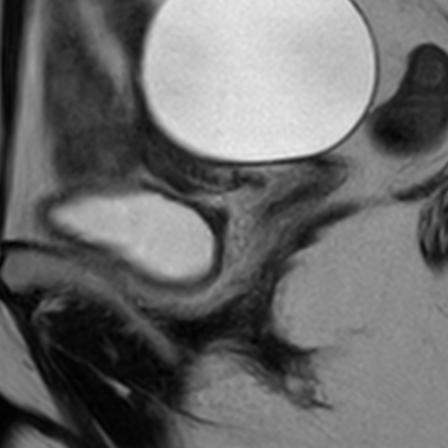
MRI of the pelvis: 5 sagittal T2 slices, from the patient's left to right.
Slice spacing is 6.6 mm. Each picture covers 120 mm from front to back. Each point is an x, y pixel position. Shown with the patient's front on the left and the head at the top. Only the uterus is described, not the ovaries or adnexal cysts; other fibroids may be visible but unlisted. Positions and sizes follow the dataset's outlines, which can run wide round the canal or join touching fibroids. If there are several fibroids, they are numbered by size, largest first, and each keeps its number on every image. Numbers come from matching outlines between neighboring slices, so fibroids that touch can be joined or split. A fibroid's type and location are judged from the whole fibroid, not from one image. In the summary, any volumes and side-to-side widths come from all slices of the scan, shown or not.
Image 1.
Level: through the left lateral part of the uterus, away from the endometrium.
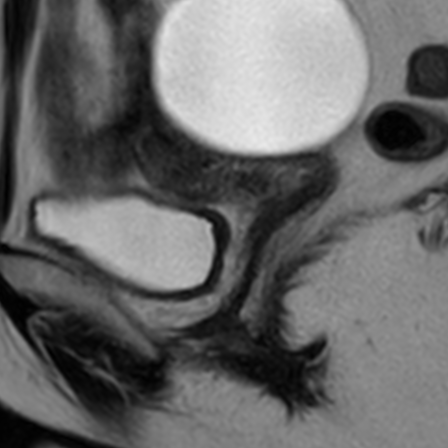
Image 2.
Level: through the myometrium, with the endometrium out of plane.
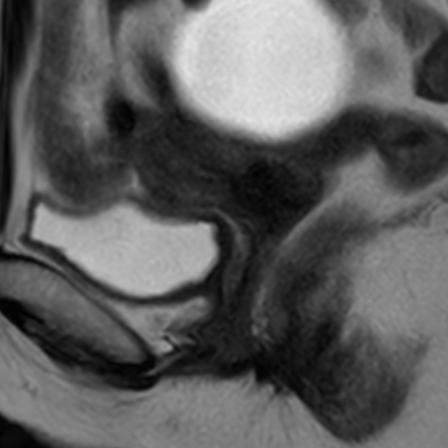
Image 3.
The slice passes through the uterine canal.
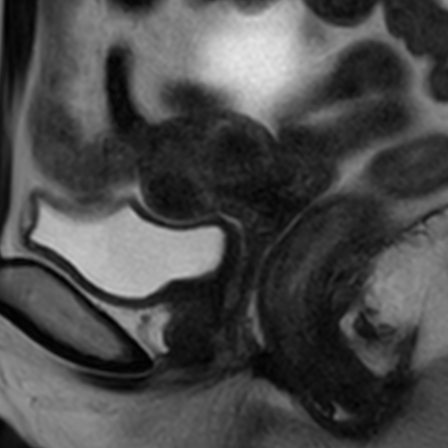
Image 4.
This image runs through the myometrium, with the endometrium out of plane. Two myomas are recorded on this image. Myoma 1 at (171, 195): 1.7 x 1.3 cm. Myoma 2 at (230, 149): 1.4 x 1.3 cm. Both are T2 hypointense to the myometrium.
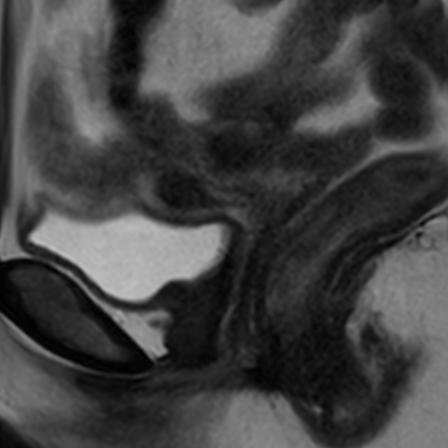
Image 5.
The plane lies through the right lateral part of the uterus, away from the endometrium. This slice shows at least two myomas. Myoma 1 at (180, 189): 1.7 x 1.2 cm. Myoma 2 at (232, 152): 1.4 x 1.4 cm. Both are T2 hypointense to the myometrium.
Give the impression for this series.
- There are at least two myomas.
- Myoma 1, the largest (image 4): 1.7 x 1.3 cm, T2 hypointense to the myometrium.
- Myoma 2 (image 5): 1.4 x 1.4 cm, T2 hypointense to the myometrium.
- Pathology after surgery confirmed uterine fibroids.